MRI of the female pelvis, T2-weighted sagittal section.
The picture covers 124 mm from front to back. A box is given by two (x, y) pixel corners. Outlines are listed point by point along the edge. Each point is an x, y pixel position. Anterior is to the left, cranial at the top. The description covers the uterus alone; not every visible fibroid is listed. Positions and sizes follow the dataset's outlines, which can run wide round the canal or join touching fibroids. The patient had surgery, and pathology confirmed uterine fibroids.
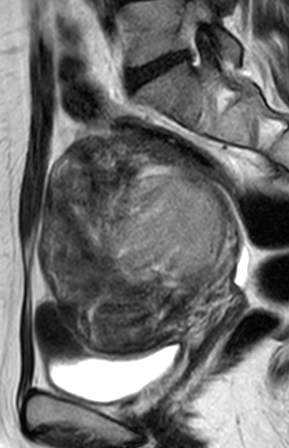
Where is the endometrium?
Outline (69, 202) (79, 209) (80, 215) (83, 220) (88, 224) (100, 244) (96, 244) (93, 242) (88, 234) (88, 230) (85, 224) (79, 218) (75, 209) (71, 206).
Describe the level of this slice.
This image runs through the body of the uterus and its endometrium.
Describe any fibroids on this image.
At least three myomas are seen. Myoma 1 at (168, 230): 54 x 50 mm, intermediate T2 signal. Myoma 2 at (62, 330): 27 x 26 mm, subserosal, T2 hypointense to the myometrium. Myoma 3 at (116, 328): 28 x 24 mm, intramural, T2 isointense to the myometrium. This slice cuts myoma 1 off-center.